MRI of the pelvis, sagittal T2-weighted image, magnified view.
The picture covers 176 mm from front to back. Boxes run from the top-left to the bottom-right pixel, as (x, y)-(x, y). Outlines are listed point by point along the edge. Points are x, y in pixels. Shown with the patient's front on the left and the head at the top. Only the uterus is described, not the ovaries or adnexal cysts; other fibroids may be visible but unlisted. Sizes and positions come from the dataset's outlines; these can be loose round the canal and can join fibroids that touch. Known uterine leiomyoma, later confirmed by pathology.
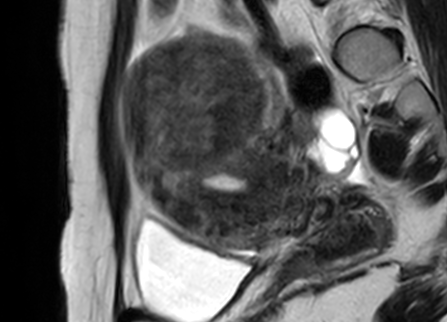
The slice passes through the endometrial canal. A transmural (submucosal/subserosal) fibroid in the posterior body and fundus measures 59 x 53 mm. It takes up nearly the full thickness of the myometrium, from endometrium to serosa. It is about isointense to the myometrium on T2.